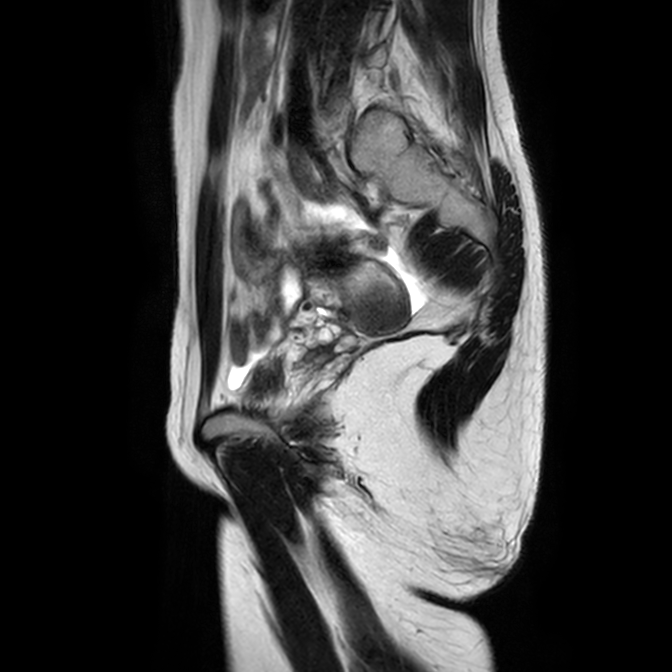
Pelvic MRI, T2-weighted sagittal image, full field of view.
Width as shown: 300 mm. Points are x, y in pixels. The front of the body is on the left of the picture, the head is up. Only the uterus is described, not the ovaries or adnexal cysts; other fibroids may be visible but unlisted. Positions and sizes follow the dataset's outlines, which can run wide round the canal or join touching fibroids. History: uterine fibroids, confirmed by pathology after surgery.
This image runs through a fibroid, away from the endometrium. There is a 31 x 24 mm myoma. It is larger on neighboring slices. On T2 it is hypointense relative to the myometrium.
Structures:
- Myoma: (327, 258)